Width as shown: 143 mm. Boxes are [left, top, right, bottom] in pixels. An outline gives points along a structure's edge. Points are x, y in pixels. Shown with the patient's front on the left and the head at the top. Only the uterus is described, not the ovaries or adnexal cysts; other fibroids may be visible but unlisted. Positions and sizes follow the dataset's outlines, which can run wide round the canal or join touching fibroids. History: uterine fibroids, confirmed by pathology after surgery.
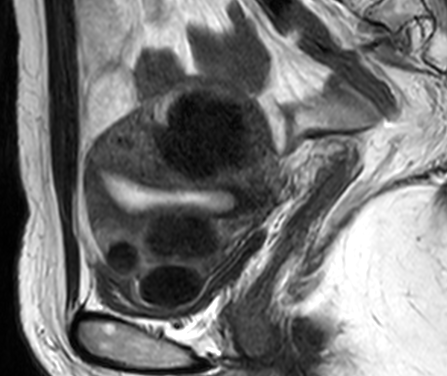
MRI of the pelvis, sagittal T2-weighted image.
The slice passes through the endometrial canal. At least four fibroids are seen. Fibroid 1: 3.0 x 3.0 cm, low in the posterior body, near the isthmus. Fibroid 2: 2.4 x 1.4 cm, in the anterior body. Fibroid 3: 2.0 x 1.4 cm, in the anterior body. Fibroid 4: 1.2 x 1.0 cm, intramural/subserosal, in the anterior body. All are T2 hypointense to the myometrium. Endometrial thickness is about 7 mm here.
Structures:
- Uterus: box [86, 79, 290, 304]
- Endometrium: outline 100,169 120,173 147,187 225,190 234,196 235,205 222,213 188,204 152,205 132,213 125,210 109,194 99,176
- Fibroid 1: box [155, 93, 245, 178]
- Fibroid 2: box [146, 217, 217, 257]
- Fibroid 3: box [141, 267, 199, 304]
- Fibroid 4: box [108, 241, 139, 275]